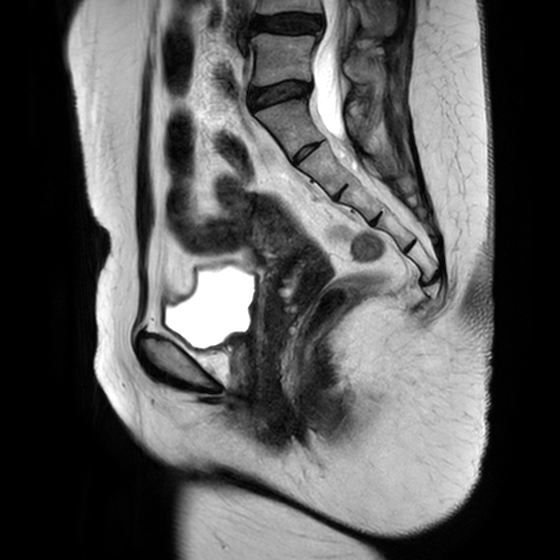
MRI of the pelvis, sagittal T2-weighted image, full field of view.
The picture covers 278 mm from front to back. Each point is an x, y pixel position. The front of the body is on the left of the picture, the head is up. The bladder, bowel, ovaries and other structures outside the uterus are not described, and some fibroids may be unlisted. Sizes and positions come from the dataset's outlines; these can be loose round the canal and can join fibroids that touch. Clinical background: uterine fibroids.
The plane lies through the cervix and its canal but beside the endometrium. There is a 9 x 7 mm intramural/subserosal fibroid at (257, 257). A 6 mm nabothian cyst is seen.